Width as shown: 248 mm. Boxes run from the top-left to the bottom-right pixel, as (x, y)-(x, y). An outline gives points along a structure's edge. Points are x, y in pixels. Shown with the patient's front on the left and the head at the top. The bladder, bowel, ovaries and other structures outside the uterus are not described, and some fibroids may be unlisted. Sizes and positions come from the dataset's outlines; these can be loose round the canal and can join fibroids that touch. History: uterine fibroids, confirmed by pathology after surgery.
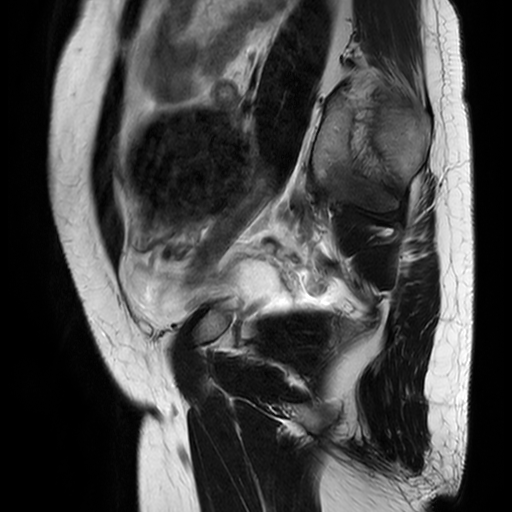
MRI of the uterus, sagittal T2 slice, whole slice.
The plane lies through a fibroid, away from the endometrium. A 60 x 58 mm fibroid is seen. On T2 it is hypointense relative to the myometrium.